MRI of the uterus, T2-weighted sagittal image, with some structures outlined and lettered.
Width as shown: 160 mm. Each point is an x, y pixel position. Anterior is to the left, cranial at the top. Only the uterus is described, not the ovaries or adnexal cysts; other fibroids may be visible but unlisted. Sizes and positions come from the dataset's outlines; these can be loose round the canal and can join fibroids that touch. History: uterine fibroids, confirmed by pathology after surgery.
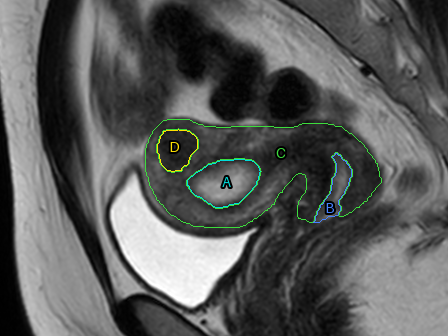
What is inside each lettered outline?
A: endometrial canal
B: endocervical canal
C: myometrium and cervical stroma
D: myoma
The slice passes through the endometrial and endocervical canals. The uterus lies anteverted. The uterus is 85 x 44 mm on this image, myomas included. A myoma in the posterior fundus at (175, 147) measures 16 x 14 mm. It is hypointense to the myometrium on T2.